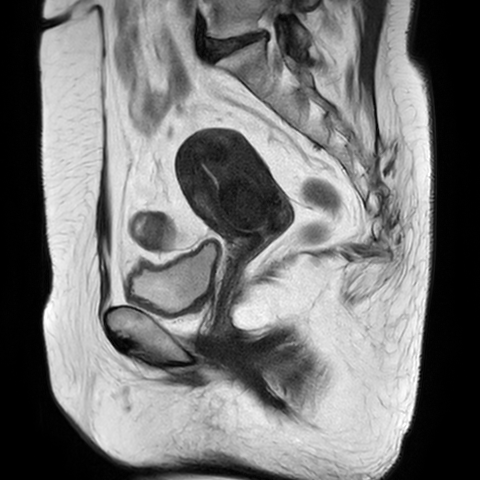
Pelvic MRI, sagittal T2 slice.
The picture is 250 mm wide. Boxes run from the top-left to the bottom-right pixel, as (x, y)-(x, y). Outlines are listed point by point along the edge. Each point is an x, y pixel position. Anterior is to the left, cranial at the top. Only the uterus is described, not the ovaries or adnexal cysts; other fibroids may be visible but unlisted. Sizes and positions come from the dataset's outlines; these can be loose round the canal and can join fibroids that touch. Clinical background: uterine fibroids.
Level: along the endocervical canal and up the endometrial canal. The uterus is 7.1 x 5.0 cm on this image, myomas included. Two myomas are recorded on this image. Myoma 1: 3.3 x 2.4 cm, submucosal. Myoma 2: 1.2 x 0.9 cm, intramural, at the posterior fundus. Both are T2 hypointense to the myometrium.
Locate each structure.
Uterus: outline (219, 129) (230, 129) (246, 140) (293, 208) (292, 222) (285, 230) (253, 246) (240, 246) (220, 235) (192, 208) (178, 182) (175, 156) (181, 145) (202, 131).
The endometrial canal lies at outline (200, 163) (202, 163) (205, 165) (208, 168) (209, 171) (214, 175) (216, 179) (216, 182) (218, 186) (218, 205) (222, 215) (218, 207) (218, 199) (216, 194) (215, 184) (212, 181) (210, 177) (205, 173).
The endocervical canal lies at outline (223, 217) (224, 217) (226, 220) (229, 221) (232, 225) (242, 230) (246, 230) (247, 231) (257, 230) (261, 226) (265, 224) (266, 225) (266, 229) (271, 235) (269, 237) (265, 238) (257, 231) (245, 231) (244, 230) (241, 230) (228, 223).
Myoma 1: outline (235, 174) (249, 177) (265, 202) (266, 219) (257, 229) (242, 229) (222, 214) (218, 183) (220, 179).
Myoma 2 occupies outline (210, 143) (215, 143) (225, 147) (226, 155) (224, 159) (215, 160) (208, 156) (205, 149) (206, 146).